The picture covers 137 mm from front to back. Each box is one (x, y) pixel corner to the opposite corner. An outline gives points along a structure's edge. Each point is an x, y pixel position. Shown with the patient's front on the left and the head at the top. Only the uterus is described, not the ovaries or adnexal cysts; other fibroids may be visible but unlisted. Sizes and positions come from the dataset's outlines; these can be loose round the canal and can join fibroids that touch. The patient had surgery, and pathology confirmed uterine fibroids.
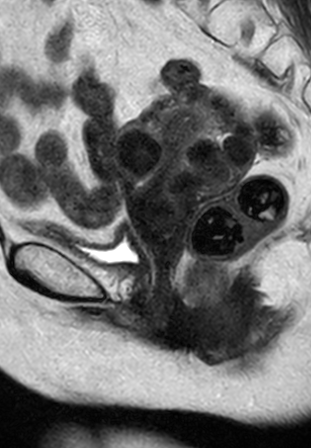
Pelvic MRI, T2-weighted sagittal section, cropped.
Level: through the edge of the endometrial canal. This slice shows at least four fibroids. Fibroid 1: 32 x 25 mm, T2 hypointense to the myometrium. Fibroid 2: 22 x 20 mm, intramural, low in the anterior body, near the isthmus, T2 hypointense to the myometrium. Fibroid 3: 21 x 15 mm, intramural, at the posterior fundus, T2 hypointense to the myometrium. Fibroid 4: 8 x 6 mm, at the fundus.
On this image:
- Uterus: outline 201,85 216,86 241,102 253,122 258,155 238,183 191,207 172,229 167,251 155,255 129,221 113,147 122,126 156,96
- Endometrium: outline 185,117 188,117 188,118 183,124 179,126 177,134 175,137 175,140 174,139 174,137 176,133 176,129 178,125 184,120
- Fibroid 1: outline 207,139 221,165 229,170 227,182 224,185 206,185 202,180 201,188 194,193 196,201 190,206 185,206 181,202 180,192 168,191 168,182 173,175 179,173 191,179 201,179 190,163 188,149 194,147 197,141
- Fibroid 2: outline 126,130 146,133 161,145 160,161 145,170 141,177 132,174 120,162 117,138
- Fibroid 3: outline 238,123 248,123 253,130 249,135 241,136 254,150 253,156 246,161 243,168 237,168 229,158 227,150 222,147 227,137 241,134 236,132
- Fibroid 4: box (211, 95) to (228, 107)